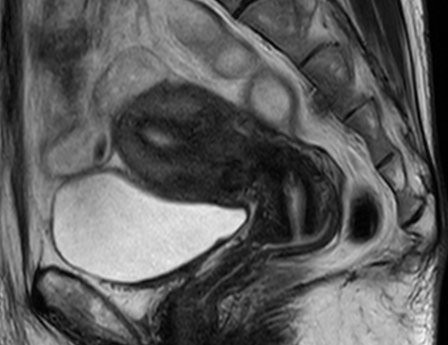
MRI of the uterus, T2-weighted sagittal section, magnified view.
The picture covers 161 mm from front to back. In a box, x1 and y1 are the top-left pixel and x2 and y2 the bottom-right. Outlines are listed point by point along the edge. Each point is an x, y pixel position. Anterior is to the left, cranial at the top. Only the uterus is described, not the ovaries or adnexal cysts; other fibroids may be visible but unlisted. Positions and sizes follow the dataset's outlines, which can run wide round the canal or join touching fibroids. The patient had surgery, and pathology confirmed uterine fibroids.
This image runs through the endometrial and endocervical canals. The uterus lies anteverted. In this plane the uterus measures 8.5 x 4.0 cm, leiomyomas included. At least two leiomyomas are seen. Leiomyoma 1: 1.3 x 1.1 cm, intramural, low in the anterior body, near the isthmus. Leiomyoma 2: 1.2 x 0.7 cm, intramural, in the anterior body.
Uterus: outline 171,83 204,87 312,149 329,184 320,229 280,243 257,238 254,199 224,203 177,194 126,160 113,118 136,98.
The endocervical canal is seen at outline 289,175 294,175 297,177 304,194 304,231 302,237 298,239 292,235 289,202 285,184.
The endometrial canal occupies box x1=141 y1=128 x2=180 y2=144.
Leiomyoma 1 occupies outline 235,161 241,164 242,172 253,176 253,180 238,190 227,191 220,187 220,176 223,171 231,169.
Leiomyoma 2: box x1=169 y1=172 x2=200 y2=190.